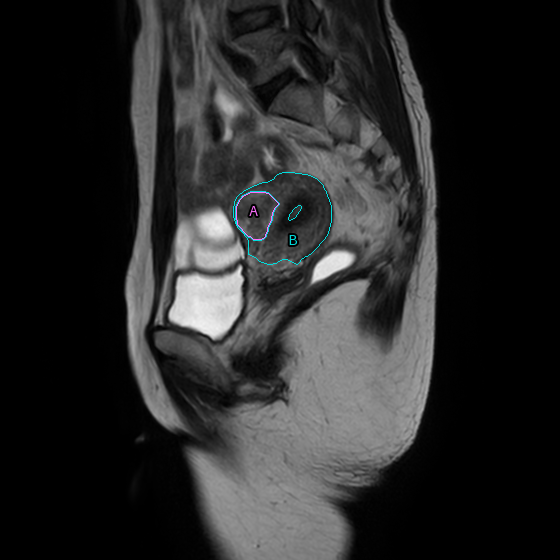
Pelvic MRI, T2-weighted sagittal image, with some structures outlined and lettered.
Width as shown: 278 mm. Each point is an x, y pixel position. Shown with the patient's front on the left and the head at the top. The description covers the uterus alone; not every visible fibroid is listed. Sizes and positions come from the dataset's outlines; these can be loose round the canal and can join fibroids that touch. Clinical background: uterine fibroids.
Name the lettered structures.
A: fibroid
B: myometrium
This image runs through the myometrium, at the margin of the endometrial canal. There is a 2.5 x 2.0 cm intramural/subserosal fibroid in the anterior body just above the isthmus at (254, 211).